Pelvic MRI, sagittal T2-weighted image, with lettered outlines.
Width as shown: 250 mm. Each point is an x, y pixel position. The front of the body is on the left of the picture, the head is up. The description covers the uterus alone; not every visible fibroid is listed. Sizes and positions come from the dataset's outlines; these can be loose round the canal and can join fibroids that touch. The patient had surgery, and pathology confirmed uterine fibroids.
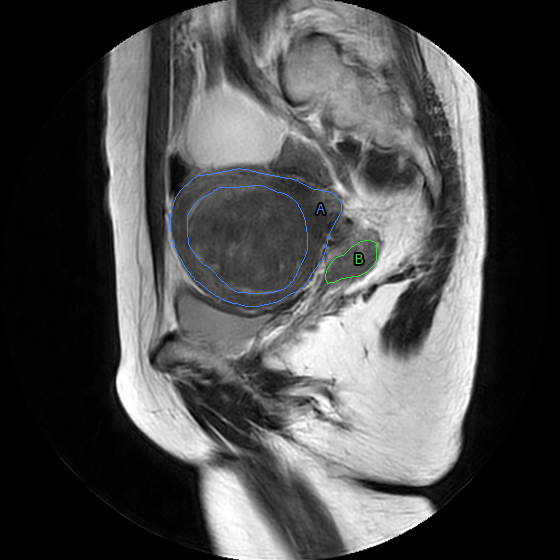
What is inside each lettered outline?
A: myometrium
B: myometrium
Level: through the lateral part of the uterus. There is a 5.5 x 4.9 cm fibroid. It is about isointense to the myometrium on T2.